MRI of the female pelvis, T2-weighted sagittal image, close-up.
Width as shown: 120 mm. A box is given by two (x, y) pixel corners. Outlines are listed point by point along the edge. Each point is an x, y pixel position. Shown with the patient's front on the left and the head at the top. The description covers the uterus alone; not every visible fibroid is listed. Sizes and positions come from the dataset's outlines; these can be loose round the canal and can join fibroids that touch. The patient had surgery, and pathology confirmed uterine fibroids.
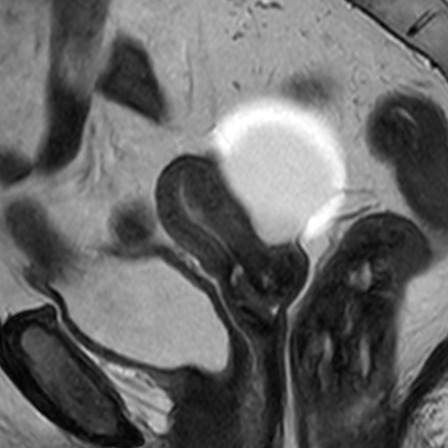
The slice passes along the endocervical canal and up the endometrial canal. A fibroid at (252, 259) measures 6 x 4 mm. There are nabothian cysts, up to 7 mm.